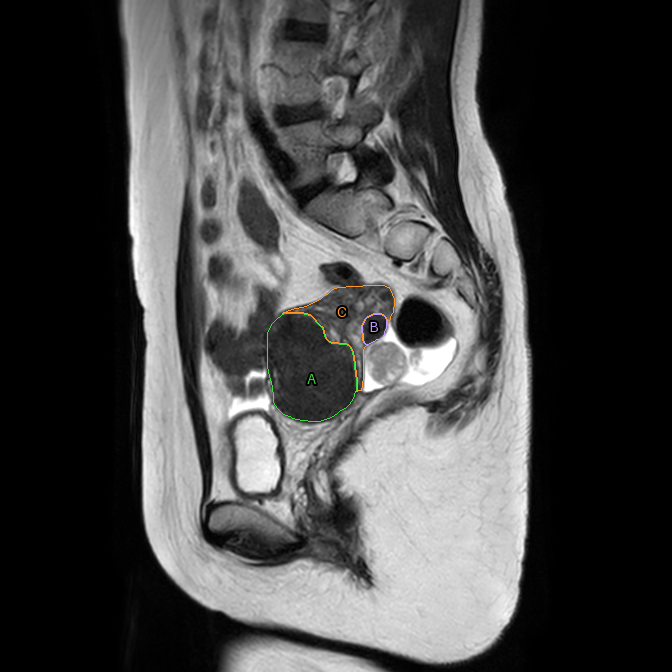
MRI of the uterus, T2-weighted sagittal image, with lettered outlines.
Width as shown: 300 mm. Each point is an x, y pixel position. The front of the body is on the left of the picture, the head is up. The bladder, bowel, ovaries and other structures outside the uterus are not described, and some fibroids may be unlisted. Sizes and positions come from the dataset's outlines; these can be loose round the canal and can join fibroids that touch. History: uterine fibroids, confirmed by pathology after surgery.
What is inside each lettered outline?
A: fibroid 1
B: fibroid 2
C: myometrium
The slice passes through the lateral part of the uterus. At least two fibroids are seen. Fibroid 1 at (312, 379): 51 x 42 mm. Fibroid 2 at (374, 327): 16 x 11 mm, intramural/subserosal. Both are T2 hypointense to the myometrium.